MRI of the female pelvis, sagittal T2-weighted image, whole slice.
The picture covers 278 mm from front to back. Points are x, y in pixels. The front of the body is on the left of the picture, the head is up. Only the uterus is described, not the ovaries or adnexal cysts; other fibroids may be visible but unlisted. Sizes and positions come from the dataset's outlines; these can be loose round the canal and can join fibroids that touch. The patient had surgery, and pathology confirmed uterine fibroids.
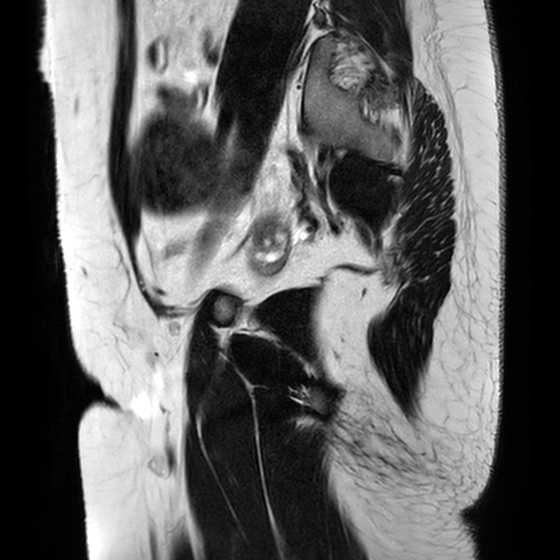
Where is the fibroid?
(173, 178).
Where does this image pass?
The plane lies through the lateral part of the uterus.
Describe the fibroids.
A fibroid measures 4.8 x 4.0 cm. This slice cuts it off-center. It is hypointense to the myometrium on T2.